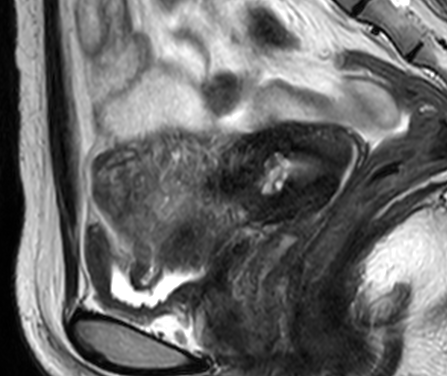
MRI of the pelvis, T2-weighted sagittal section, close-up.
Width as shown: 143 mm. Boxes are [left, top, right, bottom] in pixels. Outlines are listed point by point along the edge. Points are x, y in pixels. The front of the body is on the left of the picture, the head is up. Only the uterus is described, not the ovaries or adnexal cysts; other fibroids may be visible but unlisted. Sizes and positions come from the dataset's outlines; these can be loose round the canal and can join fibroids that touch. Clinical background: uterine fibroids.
The slice passes through the endocervical canal, with the endometrium out of plane. A fibroid at (184, 237) measures 8 x 7 mm. At least four nabothian cysts are seen, the largest 10 mm.